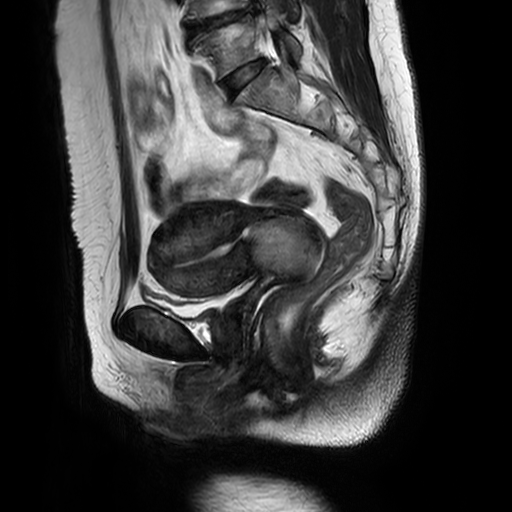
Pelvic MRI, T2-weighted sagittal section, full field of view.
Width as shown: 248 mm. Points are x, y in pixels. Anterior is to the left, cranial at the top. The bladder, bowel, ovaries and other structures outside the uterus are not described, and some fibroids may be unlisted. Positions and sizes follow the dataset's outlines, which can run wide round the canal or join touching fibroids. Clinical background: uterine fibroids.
The plane lies through the uterine canal. A 38 x 30 mm leiomyoma is seen. It has heterogeneous T2 signal.